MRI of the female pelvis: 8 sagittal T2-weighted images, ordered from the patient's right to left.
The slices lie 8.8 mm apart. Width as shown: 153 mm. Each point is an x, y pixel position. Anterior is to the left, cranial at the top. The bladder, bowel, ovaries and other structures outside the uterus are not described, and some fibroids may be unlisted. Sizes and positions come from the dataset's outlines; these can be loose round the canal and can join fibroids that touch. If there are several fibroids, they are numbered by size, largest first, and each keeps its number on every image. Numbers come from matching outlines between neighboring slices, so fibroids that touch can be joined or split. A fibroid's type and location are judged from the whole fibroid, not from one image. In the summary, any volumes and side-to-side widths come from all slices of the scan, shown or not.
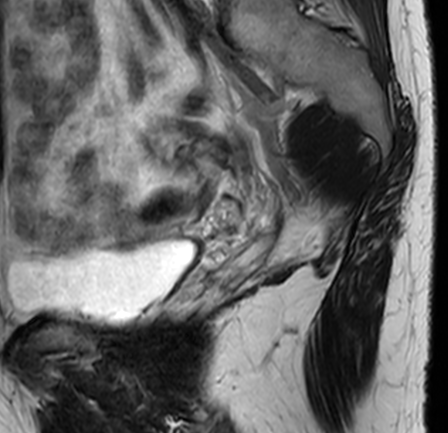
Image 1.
This image runs through fibroid tissue at the edge of the uterus. At least one fibroid is seen. Fibroid 1 at (162, 203): 16 x 11 mm, subserosal, off the right lateral body, T2 hypointense to the myometrium.
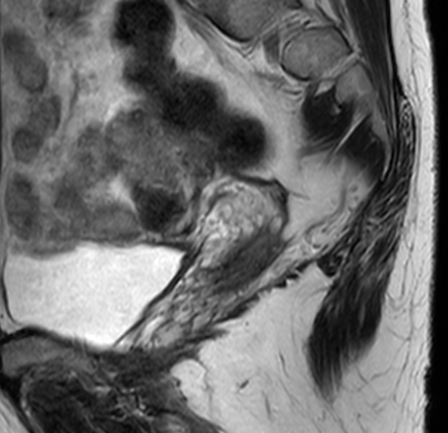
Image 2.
Level: through the right lateral part of the uterus. At least one fibroid is seen. Fibroid 1 at (159, 207): 17 x 15 mm, subserosal, off the right lateral body, T2 hypointense to the myometrium.
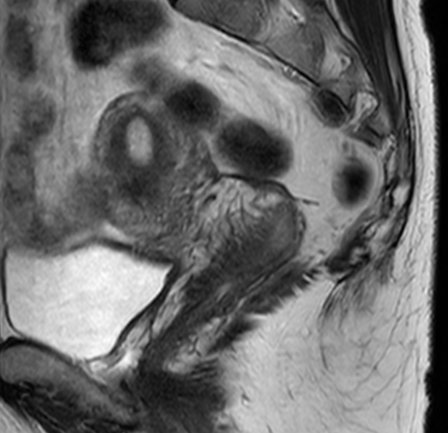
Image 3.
This image runs through the body of the uterus and its endometrium.
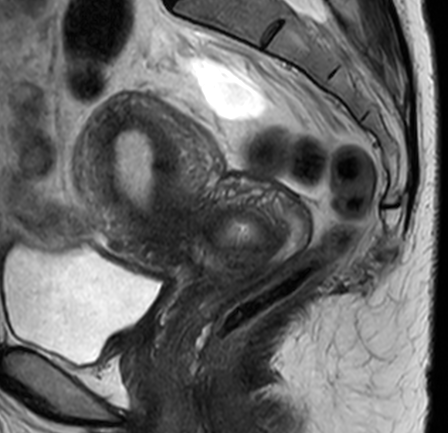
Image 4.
This image runs along the endocervical canal and up the endometrial canal. One fibroid is recorded on this image. Fibroid 2 at (162, 165): 8 x 4 mm, in the posterior body.
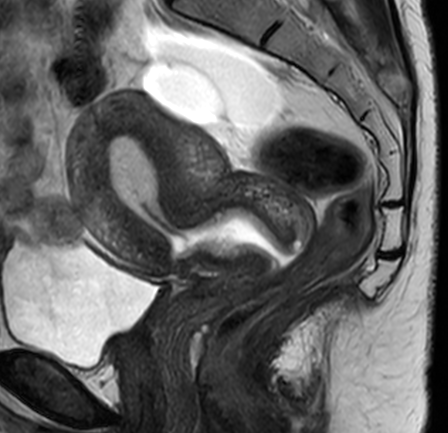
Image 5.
This image runs through the endometrial and endocervical canals. A 4 mm nabothian cyst is seen.
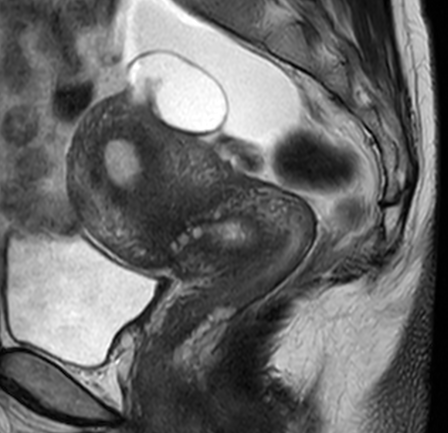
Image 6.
Level: through the endometrial canal.
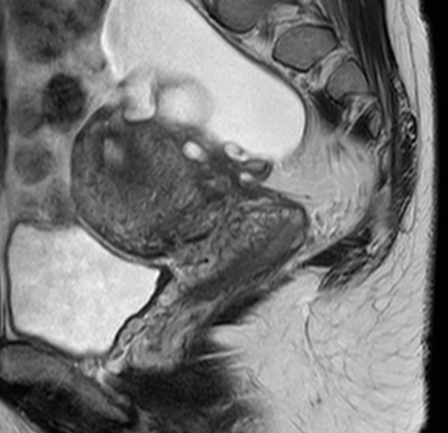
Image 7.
The plane lies through the edge of the endometrial canal.
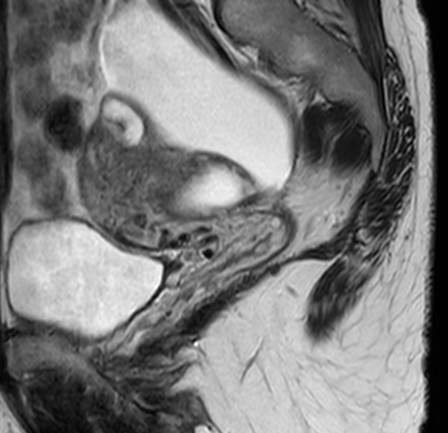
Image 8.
The plane lies through the left lateral part of the uterus, away from the endometrium.
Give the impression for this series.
- Uterine size with any fibroids: about 87 x 54 x 70 mm, 140 mL.
- At least two fibroids are recorded.
- Fibroid 1, the largest (image 2): 17 x 15 mm, subserosal, off the right lateral body, T2 hypointense to the myometrium.
- Fibroid 2 (image 4): 8 x 4 mm, in the posterior body.
- One nabothian cyst of 4 mm.